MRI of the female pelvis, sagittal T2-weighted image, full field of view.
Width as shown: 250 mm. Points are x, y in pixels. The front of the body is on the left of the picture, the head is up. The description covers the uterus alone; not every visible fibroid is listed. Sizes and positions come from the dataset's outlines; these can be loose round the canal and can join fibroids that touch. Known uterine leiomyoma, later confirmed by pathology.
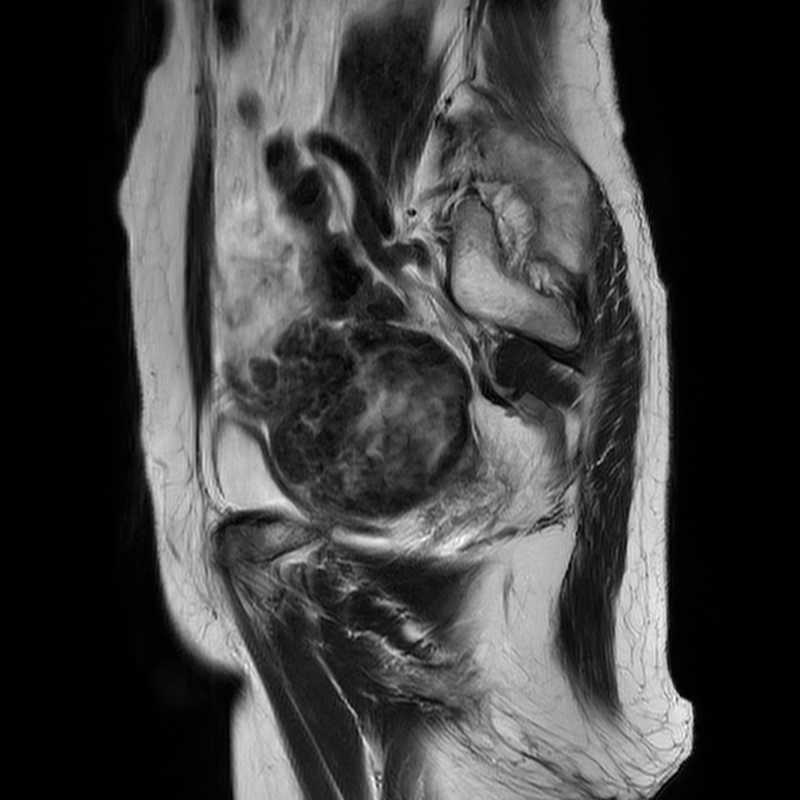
Findings: The slice passes through fibroid tissue at the edge of the uterus. There is a 7.7 x 6.3 cm myoma. It has heterogeneous T2 signal.
On this image:
- Myoma: (363, 416)
Impression: Uterine myoma, 7.7 x 6.3 cm in this plane.